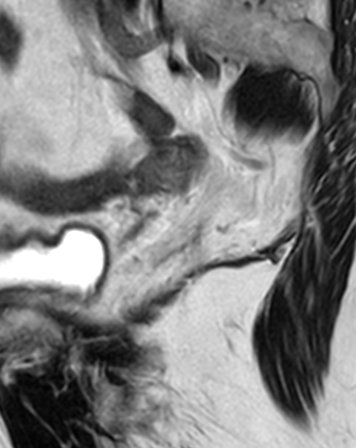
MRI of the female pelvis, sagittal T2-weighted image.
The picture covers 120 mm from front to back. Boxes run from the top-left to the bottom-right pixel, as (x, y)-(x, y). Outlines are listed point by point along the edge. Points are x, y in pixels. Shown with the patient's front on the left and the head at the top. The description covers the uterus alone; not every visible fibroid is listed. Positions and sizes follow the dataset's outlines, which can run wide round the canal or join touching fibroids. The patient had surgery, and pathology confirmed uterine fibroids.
The plane lies through the lateral part of the uterus, away from the endometrium.
Whole uterus: outline (183, 133) (198, 136) (205, 155) (205, 164) (187, 186) (171, 193) (114, 193) (120, 180) (156, 140).